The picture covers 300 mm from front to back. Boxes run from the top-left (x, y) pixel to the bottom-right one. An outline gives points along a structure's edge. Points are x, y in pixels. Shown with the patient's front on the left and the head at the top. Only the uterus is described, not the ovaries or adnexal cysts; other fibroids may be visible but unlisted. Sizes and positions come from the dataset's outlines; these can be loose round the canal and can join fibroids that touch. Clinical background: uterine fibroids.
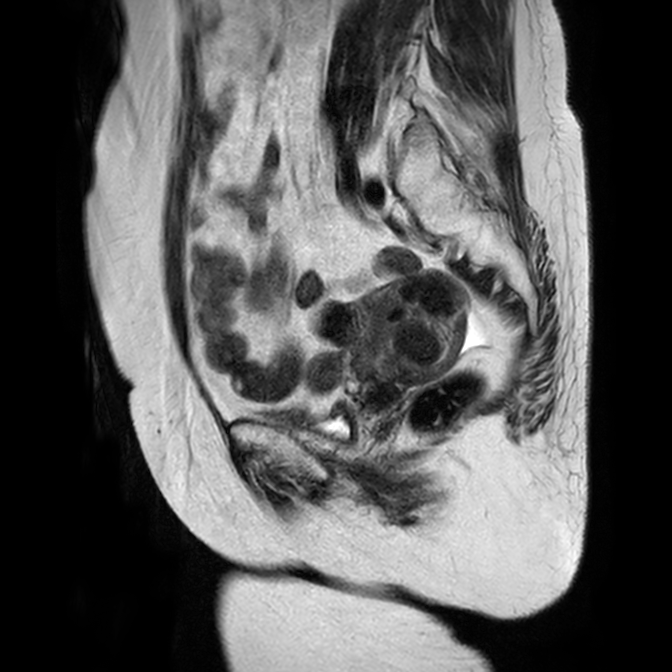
MRI of the female pelvis, T2-weighted sagittal section.
This image runs through the lateral part of the uterus. Three myomas are recorded on this image. Myoma 1: 2.9 x 2.2 cm, intramural/subserosal. Myoma 2: 3.1 x 1.8 cm. Myoma 3: 2.2 x 1.9 cm, subserosal. All are hypointense to the myometrium on T2.
The uterus lies at outline 437,268 460,279 472,296 456,363 439,380 407,388 399,411 358,417 343,392 343,348 318,331 320,305 327,299 350,304 390,280.
Myoma 1 occupies outline 437,268 445,268 457,281 450,294 456,313 446,317 429,315 418,302 408,303 397,293 400,283 408,276.
Myoma 2: outline 392,308 403,309 404,318 400,323 416,319 427,324 434,331 442,348 441,354 434,362 429,364 413,362 395,349 393,334 400,323 386,321 385,319 386,313.
Myoma 3 lies at outline 327,299 336,299 342,303 348,303 353,308 353,329 347,342 343,345 334,344 318,331 319,307.